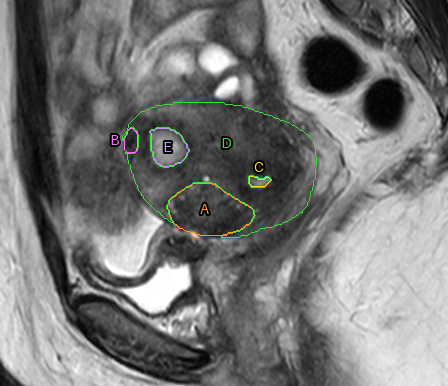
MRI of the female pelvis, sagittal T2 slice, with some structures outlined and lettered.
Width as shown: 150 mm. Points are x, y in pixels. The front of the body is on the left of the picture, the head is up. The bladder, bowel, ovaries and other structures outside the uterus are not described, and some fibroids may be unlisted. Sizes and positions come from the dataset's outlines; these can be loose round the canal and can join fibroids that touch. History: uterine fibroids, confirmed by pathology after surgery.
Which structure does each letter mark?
A: myoma 1
B: myoma 2
C: canal at the isthmus
D: myometrium
E: endometrial canal
The plane lies through the body of the uterus and its endometrium. This slice shows at least two myomas. Myoma 1 at (205, 209): 3.0 x 1.8 cm, intramural/subserosal, low in the anterior body, near the isthmus, T2 isointense to the myometrium. Myoma 2 at (131, 139): 8 x 5 mm, intramural/subserosal, at the anterior fundus.